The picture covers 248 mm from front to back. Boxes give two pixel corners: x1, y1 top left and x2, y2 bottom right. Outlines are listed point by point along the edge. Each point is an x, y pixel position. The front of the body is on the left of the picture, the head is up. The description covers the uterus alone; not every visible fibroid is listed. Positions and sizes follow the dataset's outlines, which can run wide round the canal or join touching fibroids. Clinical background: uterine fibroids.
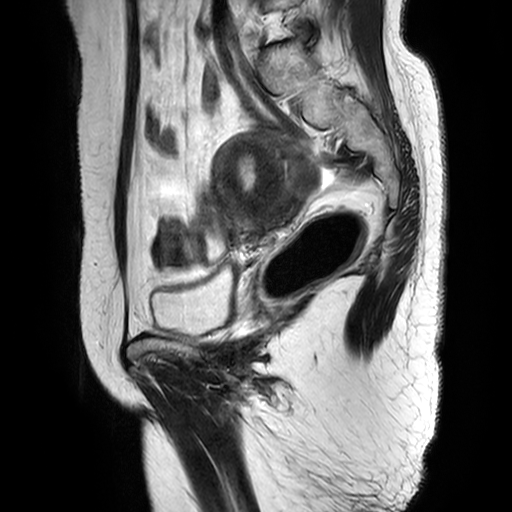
MRI of the female pelvis, T2-weighted sagittal image, whole slice.
Findings: This image runs through the body of the uterus and its endometrium. An intramural/subserosal leiomyoma in the posterior body just above the isthmus measures 19 x 19 mm. It bulges the serosal contour.
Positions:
- Uterus with any fibroids: outline 250,132 295,142 321,167 322,183 282,227 269,230 254,243 225,243 208,190 213,157 226,141
- Endometrium: outline 246,151 255,158 255,182 250,191 244,192 236,183 236,163 237,158
- Leiomyoma: outline 305,157 312,158 321,167 322,183 315,192 300,194 288,186 287,170 295,160
Impression: Intramural/subserosal uterine leiomyoma, 19 x 19 mm in this plane.